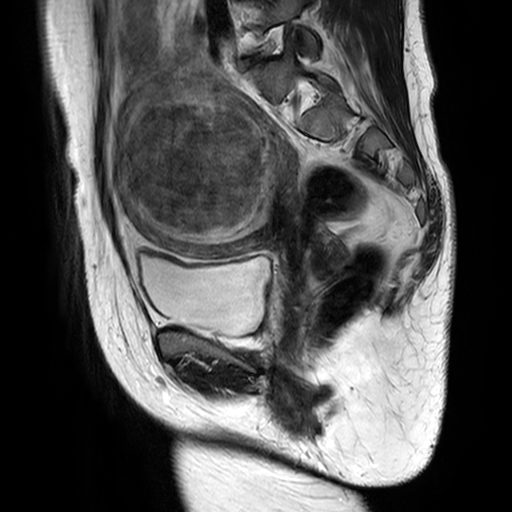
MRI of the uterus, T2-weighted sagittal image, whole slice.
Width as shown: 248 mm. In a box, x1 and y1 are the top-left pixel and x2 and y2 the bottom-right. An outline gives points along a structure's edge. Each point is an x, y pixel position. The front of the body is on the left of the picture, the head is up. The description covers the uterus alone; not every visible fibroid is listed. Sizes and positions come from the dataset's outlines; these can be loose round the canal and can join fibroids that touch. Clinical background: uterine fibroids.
Findings: The plane lies through the cervix and its canal but beside the endometrium. An 8.2 x 7.1 cm fibroid is seen. It is T2 isointense to the myometrium.
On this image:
- Uterus: box x1=112 y1=67 x2=348 y2=286
- Endocervical canal: box x1=304 y1=249 x2=317 y2=280
- Fibroid: box x1=122 y1=100 x2=277 y2=243
Impression: Uterine fibroid, 8.2 x 7.1 cm in this plane.